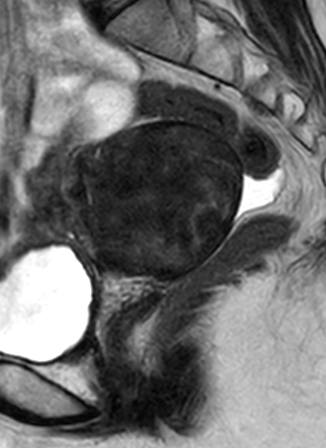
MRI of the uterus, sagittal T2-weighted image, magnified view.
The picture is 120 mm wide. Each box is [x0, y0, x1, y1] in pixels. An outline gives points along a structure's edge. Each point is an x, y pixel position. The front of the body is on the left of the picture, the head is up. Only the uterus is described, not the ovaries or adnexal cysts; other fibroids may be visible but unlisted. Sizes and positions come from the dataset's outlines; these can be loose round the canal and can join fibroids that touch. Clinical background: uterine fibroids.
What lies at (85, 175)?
Uterine canal.
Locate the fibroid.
Box [99, 121, 242, 280].
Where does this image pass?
This image runs through the uterine canal.
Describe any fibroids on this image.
A 62 x 56 mm fibroid is seen.